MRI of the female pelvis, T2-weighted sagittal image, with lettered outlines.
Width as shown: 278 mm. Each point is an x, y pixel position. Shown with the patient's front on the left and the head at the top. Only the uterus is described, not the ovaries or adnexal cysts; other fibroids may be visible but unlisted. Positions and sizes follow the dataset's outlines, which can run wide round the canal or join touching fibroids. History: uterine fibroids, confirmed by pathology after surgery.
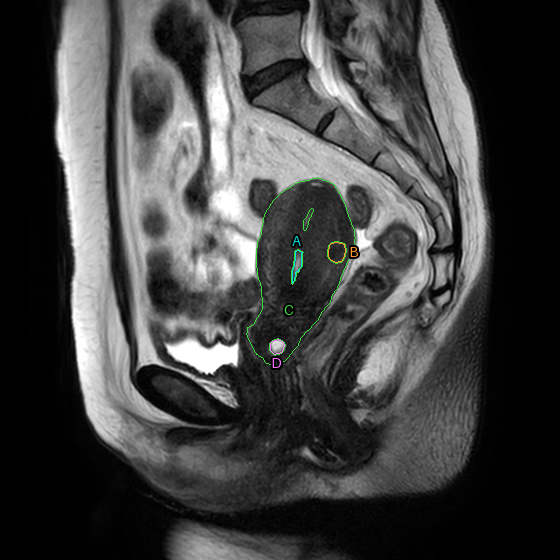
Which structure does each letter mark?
A: endometrial canal
B: leiomyoma
C: myometrium
D: nabothian cyst
The slice passes through the endometrial canal. There is an 11 x 10 mm intramural leiomyoma high in the posterior body, near the fundus at (336, 252). It is about isointense to the myometrium on T2. An 8 mm nabothian cyst is seen.